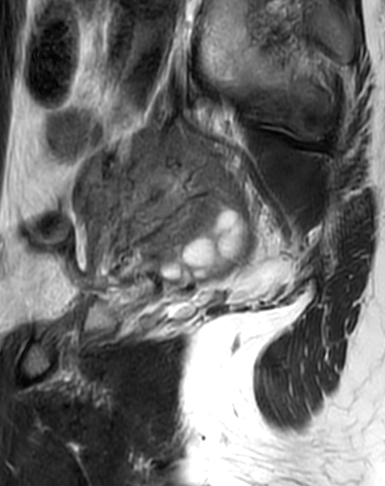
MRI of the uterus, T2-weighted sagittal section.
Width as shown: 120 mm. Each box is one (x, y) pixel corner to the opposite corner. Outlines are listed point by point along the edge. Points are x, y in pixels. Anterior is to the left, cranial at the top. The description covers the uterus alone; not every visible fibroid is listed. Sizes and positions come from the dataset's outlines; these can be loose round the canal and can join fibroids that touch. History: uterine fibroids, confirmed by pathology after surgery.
Level: through the lateral part of the uterus.
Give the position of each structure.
The uterus lies at outline 143,131 180,140 213,166 229,195 225,210 166,261 90,267 73,208 77,168.